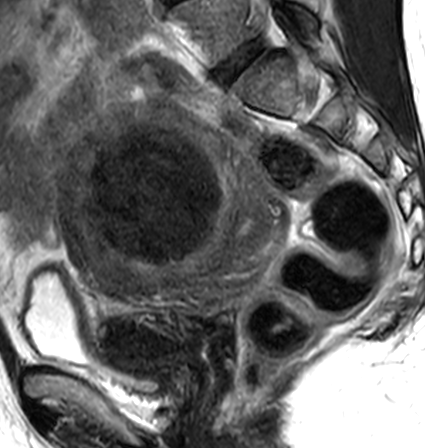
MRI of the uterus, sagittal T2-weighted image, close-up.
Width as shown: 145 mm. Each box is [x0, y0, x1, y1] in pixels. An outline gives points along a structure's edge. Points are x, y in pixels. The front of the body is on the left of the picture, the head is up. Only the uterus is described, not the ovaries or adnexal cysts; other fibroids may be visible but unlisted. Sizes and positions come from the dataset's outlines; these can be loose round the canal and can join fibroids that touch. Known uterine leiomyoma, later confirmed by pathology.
Level: through the myometrium, at the margin of the endometrial canal. An intramural myoma in the anterior body measures 4.9 x 4.7 cm. It is hypointense to the myometrium on T2.